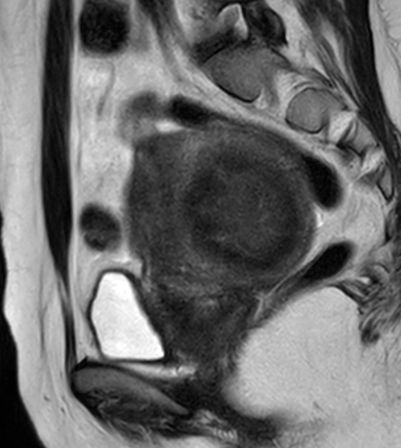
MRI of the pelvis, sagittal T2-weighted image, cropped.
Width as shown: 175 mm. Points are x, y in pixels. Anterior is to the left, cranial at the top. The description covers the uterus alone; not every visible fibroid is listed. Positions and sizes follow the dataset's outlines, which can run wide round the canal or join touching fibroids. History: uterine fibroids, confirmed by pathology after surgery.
The slice passes through the lateral part of the uterus, away from the endometrium. A 56 x 49 mm intramural fibroid is seen. It is hypointense to the myometrium on T2.
The myometrium is seen at (183, 280).
The fibroid lies at (245, 209).